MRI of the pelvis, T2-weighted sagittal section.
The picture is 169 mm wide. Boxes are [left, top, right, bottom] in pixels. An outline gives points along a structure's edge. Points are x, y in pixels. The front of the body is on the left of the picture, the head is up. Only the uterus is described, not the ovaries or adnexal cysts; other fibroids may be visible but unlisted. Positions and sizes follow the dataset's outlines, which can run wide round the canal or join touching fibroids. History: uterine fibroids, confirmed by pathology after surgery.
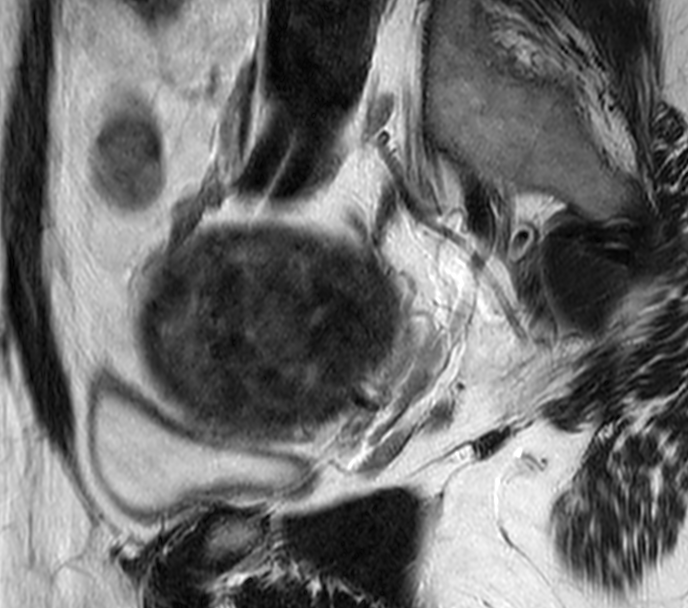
This image runs through fibroid tissue at the edge of the uterus. A 6.5 x 5.5 cm myoma is seen.